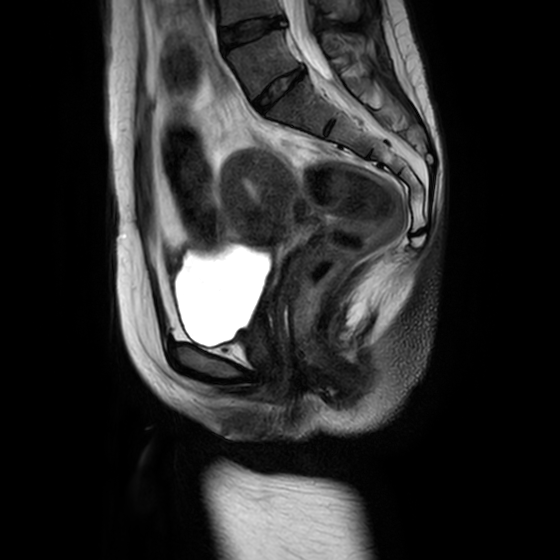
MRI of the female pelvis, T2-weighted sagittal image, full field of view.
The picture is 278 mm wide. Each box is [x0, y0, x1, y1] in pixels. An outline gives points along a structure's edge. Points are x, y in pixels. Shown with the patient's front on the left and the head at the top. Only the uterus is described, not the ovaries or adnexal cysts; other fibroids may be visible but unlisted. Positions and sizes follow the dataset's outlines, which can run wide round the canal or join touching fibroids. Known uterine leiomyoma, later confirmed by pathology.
This image runs through the body of the uterus and its endometrium. There is a 1.2 x 0.9 cm fibroid. It is hypointense to the myometrium on T2.
Structures:
- Uterus: box [221, 148, 310, 243]
- Endometrial canal: box [243, 178, 259, 202]
- Fibroid: box [293, 199, 310, 222]